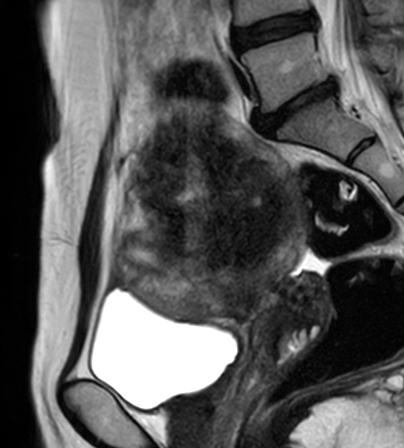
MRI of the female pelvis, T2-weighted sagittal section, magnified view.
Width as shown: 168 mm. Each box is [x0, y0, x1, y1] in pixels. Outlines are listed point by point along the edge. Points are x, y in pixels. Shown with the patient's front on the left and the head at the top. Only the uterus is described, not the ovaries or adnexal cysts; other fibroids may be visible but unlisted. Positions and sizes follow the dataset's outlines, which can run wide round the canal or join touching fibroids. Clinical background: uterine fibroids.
This image runs through the edge of the endometrial canal. There is a 77 x 60 mm intramural fibroid in the posterior uterine body. It reaches the serosa. It is T2 hypointense to the myometrium.
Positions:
- Uterus: outline 177,110 217,112 249,130 295,182 305,237 299,258 284,276 313,294 320,316 315,332 282,358 262,358 249,325 234,313 158,311 118,269 117,227 126,163 145,131
- Endometrium: box [130, 250, 154, 264]
- Fibroid: outline 194,113 213,119 226,138 263,159 284,192 294,228 280,262 237,275 207,276 179,269 159,255 136,201 134,157 156,126